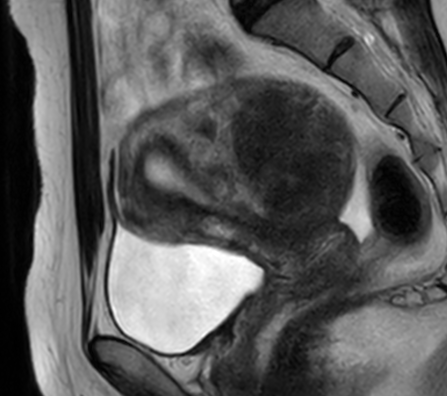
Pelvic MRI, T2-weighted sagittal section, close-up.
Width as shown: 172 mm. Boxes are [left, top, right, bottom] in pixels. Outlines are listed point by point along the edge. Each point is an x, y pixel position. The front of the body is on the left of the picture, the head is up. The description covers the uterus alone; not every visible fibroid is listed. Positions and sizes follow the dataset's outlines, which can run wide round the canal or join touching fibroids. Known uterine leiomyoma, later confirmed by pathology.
The plane lies through the body of the uterus and its endometrium. This slice shows at least two myomas. Myoma 1: 5.0 x 4.2 cm, low in the posterior body, near the isthmus, T2 hypointense to the myometrium. Myoma 2: 1.3 x 1.0 cm, intramural, in the posterior body just below the fundus. Endometrial thickness is about 9 mm here.
The whole uterus occupies outline 249,80 293,80 314,87 339,110 351,133 353,179 340,216 352,230 354,250 339,270 310,284 263,282 266,266 253,257 216,239 142,232 120,209 117,148 138,116 193,92.
The endometrial canal lies at outline 155,145 164,149 185,180 198,188 207,199 234,213 218,206 201,203 181,191 163,189 152,185 145,178 144,156.
Myoma 1: outline 265,91 289,91 318,103 344,136 346,172 317,203 273,207 237,165 232,114.
Myoma 2 lies at outline 202,110 207,110 215,115 213,138 205,142 198,138 191,129 192,119.